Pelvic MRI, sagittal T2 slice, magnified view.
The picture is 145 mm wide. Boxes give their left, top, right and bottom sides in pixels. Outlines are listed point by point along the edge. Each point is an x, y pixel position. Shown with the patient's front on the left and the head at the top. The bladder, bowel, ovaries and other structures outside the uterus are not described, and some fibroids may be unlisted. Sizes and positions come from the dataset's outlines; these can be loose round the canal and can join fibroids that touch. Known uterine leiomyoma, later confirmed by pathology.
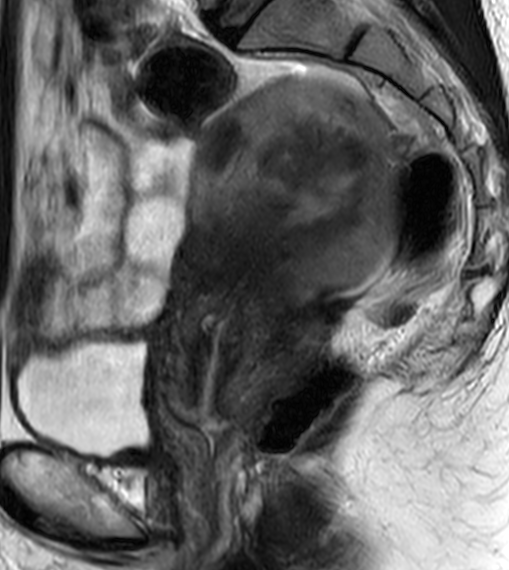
Findings: The plane lies through the endometrial and endocervical canals. The uterus is 107 x 64 mm on this image, fibroids included. At least two fibroids are seen. Fibroid 1: 32 x 23 mm, submucosal. Fibroid 2: 17 x 12 mm. Both are T2 hypointense to the myometrium. Fibroid 1 borders the endometrium but lies partly within the myometrium.
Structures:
- Uterus with any fibroids: outline (289, 75) (346, 87) (370, 101) (391, 131) (392, 246) (367, 286) (291, 318) (308, 347) (271, 392) (235, 420) (214, 416) (193, 426) (158, 390) (154, 342) (187, 232) (198, 135) (243, 97)
- Endometrium: outline (363, 171) (361, 178) (341, 193) (339, 202) (329, 212) (276, 235) (296, 205) (271, 196) (263, 181) (276, 183) (285, 192) (294, 195) (304, 192) (314, 196) (328, 196) (330, 192) (322, 186) (323, 183) (347, 179) (350, 174)
- Endocervical canal: outline (225, 320) (219, 338) (217, 366) (210, 393) (210, 420) (209, 422) (201, 421) (201, 413) (198, 408) (201, 404) (203, 387) (210, 366) (213, 341) (217, 327)
- Fibroid 1: outline (315, 117) (345, 128) (368, 146) (362, 172) (323, 182) (328, 195) (294, 194) (264, 181) (256, 150) (283, 123)
- Fibroid 2: outline (230, 117) (244, 126) (245, 140) (240, 151) (219, 174) (210, 171) (204, 163) (203, 147) (221, 121)
Impression: Uterine fibroids; the largest on this image measures 32 x 23 mm.